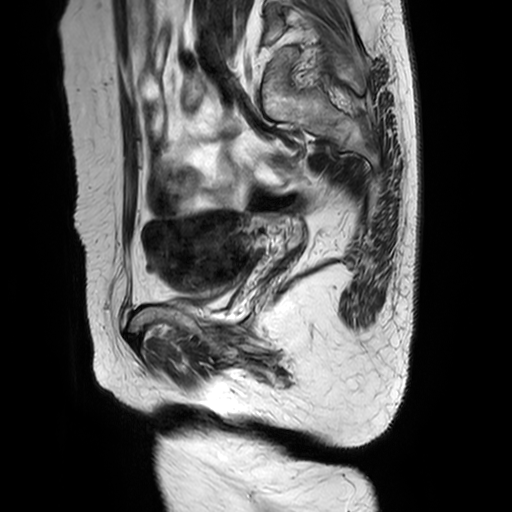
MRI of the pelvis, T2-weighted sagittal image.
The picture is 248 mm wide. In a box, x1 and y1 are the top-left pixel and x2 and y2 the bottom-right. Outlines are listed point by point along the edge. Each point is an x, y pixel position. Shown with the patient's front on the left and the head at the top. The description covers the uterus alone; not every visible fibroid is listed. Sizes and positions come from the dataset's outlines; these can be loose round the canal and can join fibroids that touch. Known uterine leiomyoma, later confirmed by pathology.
Level: through the uterine canal. There is a 1.2 x 1.1 cm fibroid at (155, 236). It is hypointense to the myometrium on T2.